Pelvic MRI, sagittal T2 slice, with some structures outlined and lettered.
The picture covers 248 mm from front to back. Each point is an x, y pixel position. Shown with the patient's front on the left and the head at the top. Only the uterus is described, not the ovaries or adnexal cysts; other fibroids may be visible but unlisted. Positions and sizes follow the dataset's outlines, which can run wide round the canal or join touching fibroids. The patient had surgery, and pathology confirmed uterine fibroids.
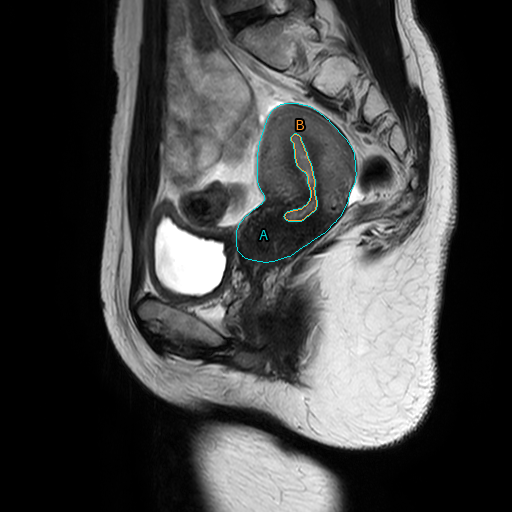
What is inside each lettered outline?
A: myometrium
B: endometrium
Level: through the endometrial canal.